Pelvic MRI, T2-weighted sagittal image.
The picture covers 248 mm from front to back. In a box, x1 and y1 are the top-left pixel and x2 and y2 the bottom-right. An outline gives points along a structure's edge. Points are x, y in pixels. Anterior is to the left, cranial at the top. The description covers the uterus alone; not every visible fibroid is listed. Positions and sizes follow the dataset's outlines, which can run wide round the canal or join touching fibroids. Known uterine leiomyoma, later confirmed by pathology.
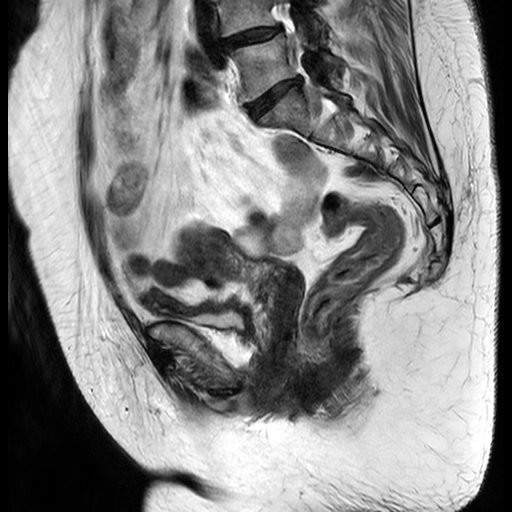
This image runs through the lateral part of the uterus, away from the endometrium. An intramural/subserosal myoma measures 8 x 5 mm. It lies mostly within the myometrium and has a subserosal part.
The uterus with any fibroids (part 1) lies at box x1=174 y1=225 x2=245 y2=287.
The uterus with any fibroids (part 2) lies at box x1=264 y1=265 x2=303 y2=316.
The myoma lies at box x1=205 y1=277 x2=221 y2=287.